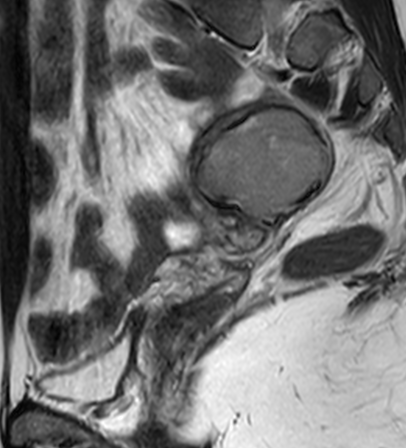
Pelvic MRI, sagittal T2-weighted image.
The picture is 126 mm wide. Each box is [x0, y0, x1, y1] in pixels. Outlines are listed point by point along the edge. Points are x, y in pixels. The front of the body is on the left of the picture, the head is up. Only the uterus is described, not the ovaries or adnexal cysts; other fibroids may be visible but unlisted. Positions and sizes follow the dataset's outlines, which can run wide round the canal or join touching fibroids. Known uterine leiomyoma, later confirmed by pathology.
Findings: Level: through fibroid tissue at the edge of the uterus. A fibroid measures 42 x 35 mm.
Impression: Uterine fibroid, 42 x 35 mm in this plane.